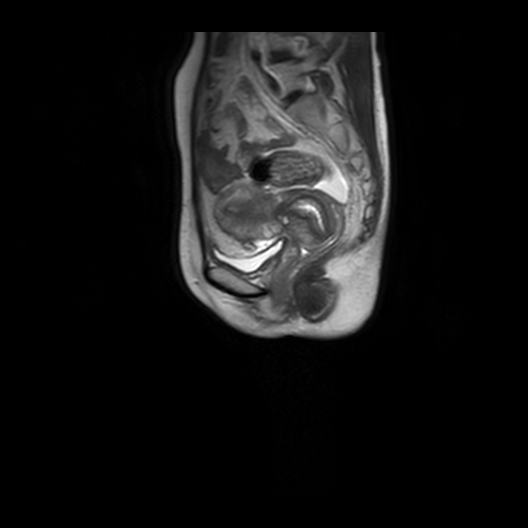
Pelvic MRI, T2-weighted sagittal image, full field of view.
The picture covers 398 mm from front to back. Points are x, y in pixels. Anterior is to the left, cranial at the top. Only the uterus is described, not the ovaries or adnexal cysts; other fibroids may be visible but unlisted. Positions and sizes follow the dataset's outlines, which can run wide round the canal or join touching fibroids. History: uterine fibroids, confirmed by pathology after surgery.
Level: along the endocervical canal and up the endometrial canal. Anteverted uterus. In this plane the uterus measures 92 x 47 mm.
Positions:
- Myometrium: (261, 214)
- Endocervical canal: (307, 206)
- Endometrial canal: (232, 209)